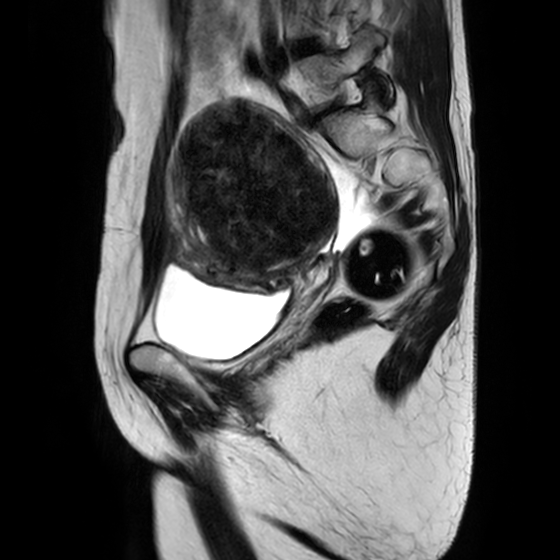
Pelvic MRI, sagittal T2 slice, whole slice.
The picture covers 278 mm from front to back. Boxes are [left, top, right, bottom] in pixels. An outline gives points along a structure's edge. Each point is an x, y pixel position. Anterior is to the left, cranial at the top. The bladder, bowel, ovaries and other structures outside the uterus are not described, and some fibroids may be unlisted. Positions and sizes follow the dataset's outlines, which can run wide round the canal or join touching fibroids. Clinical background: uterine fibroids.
The plane lies through the lateral part of the uterus. There is an 84 x 71 mm intramural fibroid. It lies within the myometrium and reaches the serosal surface. On T2 it is hypointense relative to the myometrium.
Uterus with any fibroids: box [171, 101, 338, 281].
Fibroid: box [183, 109, 336, 269].